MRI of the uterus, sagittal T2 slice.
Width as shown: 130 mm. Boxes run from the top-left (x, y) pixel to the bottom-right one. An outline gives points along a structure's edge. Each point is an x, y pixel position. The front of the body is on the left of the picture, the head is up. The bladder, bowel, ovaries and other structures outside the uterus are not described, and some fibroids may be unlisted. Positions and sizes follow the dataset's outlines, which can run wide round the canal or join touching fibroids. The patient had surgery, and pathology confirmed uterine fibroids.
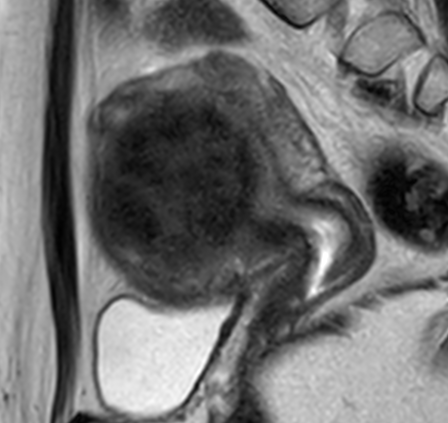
This image runs along the endocervical canal and up the endometrial canal. A leiomyoma in the anterior uterine body measures 5.1 x 4.7 cm. It is T2 hypointense to the myometrium.
[{"name": "uterus", "at": "outline 215,53 259,65 286,90 369,216 372,252 304,299 290,287 299,267 293,259 205,298 162,301 131,286 101,244 87,116 119,85"}, {"name": "endometrial and endocervical canal", "at": "outline 256,138 262,144 276,187 284,198 296,205 336,213 349,230 347,249 330,262 318,289 310,292 307,289 318,266 312,232 296,222 255,219 252,215 252,205 262,178 262,161 253,142"}, {"name": "leiomyoma", "at": "outline 170,101 212,104 238,122 261,161 259,185 238,229 208,259 182,269 121,252 102,221 102,171 114,131"}]